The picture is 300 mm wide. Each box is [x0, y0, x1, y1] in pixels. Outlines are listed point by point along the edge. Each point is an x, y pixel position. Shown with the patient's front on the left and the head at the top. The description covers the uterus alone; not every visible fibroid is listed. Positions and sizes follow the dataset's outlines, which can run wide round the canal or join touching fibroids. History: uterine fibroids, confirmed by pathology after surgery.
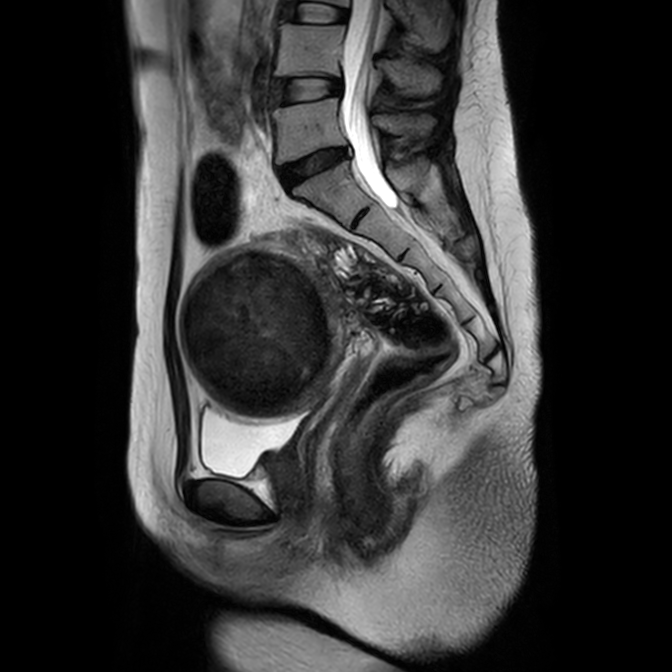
MRI of the uterus, T2-weighted sagittal section.
Level: through the lateral part of the uterus. A fibroid measures 70 x 63 mm. It is T2 hypointense to the myometrium.
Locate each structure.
The uterus with any fibroids lies at box [180, 241, 363, 417].
The fibroid lies at box [184, 252, 328, 405].